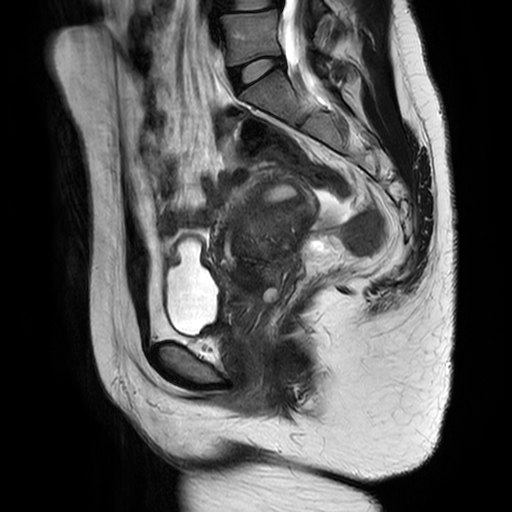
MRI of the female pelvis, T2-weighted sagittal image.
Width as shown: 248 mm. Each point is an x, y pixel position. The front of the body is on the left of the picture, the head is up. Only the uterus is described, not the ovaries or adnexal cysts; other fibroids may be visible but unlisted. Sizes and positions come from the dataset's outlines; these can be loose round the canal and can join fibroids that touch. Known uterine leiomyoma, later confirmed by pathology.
The slice passes through the endometrial canal. Two leiomyomas are recorded on this image. Leiomyoma 1 at (284, 239): 1.2 x 0.8 cm, intramural, in the posterior uterine body, T2 isointense to the myometrium. Leiomyoma 2 at (306, 216): 7 x 5 mm, intramural, in the posterior fundus. There is a nabothian cyst of 8 mm.